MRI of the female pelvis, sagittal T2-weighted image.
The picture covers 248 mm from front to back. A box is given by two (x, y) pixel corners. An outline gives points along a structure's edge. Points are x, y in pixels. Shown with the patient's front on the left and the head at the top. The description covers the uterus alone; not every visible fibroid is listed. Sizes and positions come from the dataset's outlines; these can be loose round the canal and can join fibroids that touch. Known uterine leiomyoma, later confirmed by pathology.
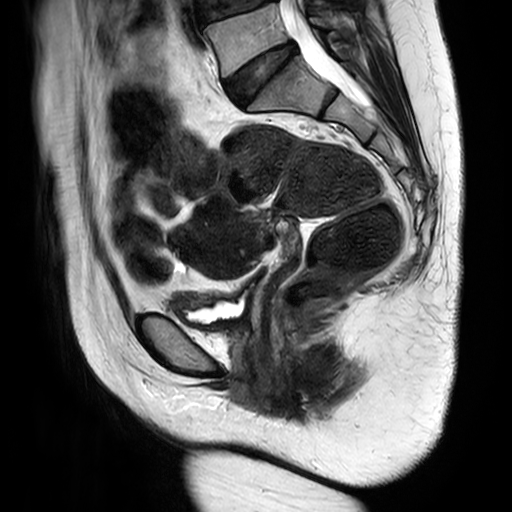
Findings: This image runs through the lateral part of the uterus. A 1.4 x 1.2 cm intramural/subserosal leiomyoma is seen at (217, 208). It is hypointense to the myometrium on T2.
Impression: Intramural/subserosal uterine leiomyoma, 1.4 x 1.2 cm in this plane.